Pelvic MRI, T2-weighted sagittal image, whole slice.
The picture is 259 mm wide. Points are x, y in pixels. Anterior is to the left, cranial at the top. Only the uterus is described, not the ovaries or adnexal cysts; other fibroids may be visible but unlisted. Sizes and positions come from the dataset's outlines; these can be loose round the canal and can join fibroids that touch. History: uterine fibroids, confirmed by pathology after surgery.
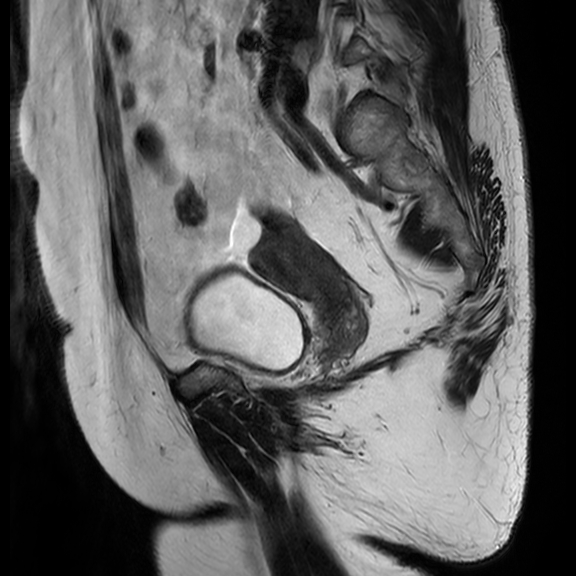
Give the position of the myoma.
(257, 267).
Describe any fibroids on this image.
A 10 x 5 mm intramural/subserosal myoma is seen at (257, 267). It lies mostly within the myometrium and has a subserosal part.
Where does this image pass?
This image runs through the lateral part of the uterus.